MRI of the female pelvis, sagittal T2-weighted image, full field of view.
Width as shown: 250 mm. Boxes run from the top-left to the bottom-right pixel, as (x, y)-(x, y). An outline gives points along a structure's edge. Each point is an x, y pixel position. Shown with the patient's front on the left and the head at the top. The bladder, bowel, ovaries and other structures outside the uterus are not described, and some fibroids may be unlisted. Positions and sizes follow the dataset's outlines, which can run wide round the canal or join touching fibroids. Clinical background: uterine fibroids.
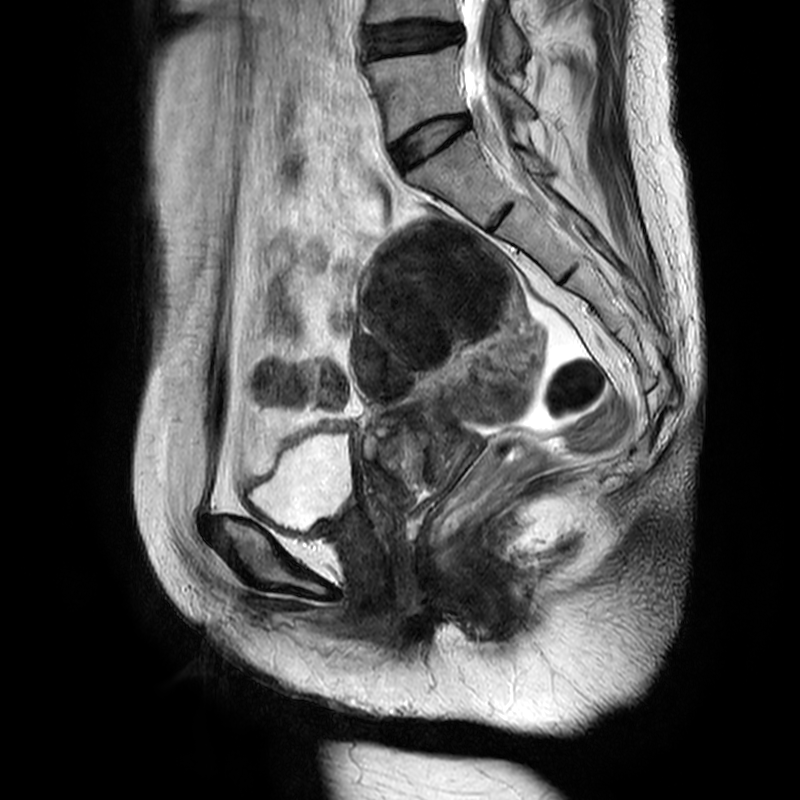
Level: through the endocervical canal, with the endometrium out of plane. This slice shows at least two myomas. Myoma 1: 6.2 x 4.4 cm, intramural/subserosal, T2 hypointense to the myometrium. Myoma 2: 8 x 6 mm. Myoma 1 bulges the serosal contour. At least three nabothian cysts are seen, the largest 7 mm.
The uterus occupies outline (432, 219) (482, 233) (513, 268) (523, 302) (542, 325) (542, 375) (515, 421) (462, 420) (472, 445) (467, 454) (428, 495) (399, 506) (364, 476) (369, 417) (349, 361) (361, 333) (358, 294) (369, 260) (393, 235).
The endocervical canal is seen at outline (405, 426) (411, 430) (419, 444) (422, 456) (421, 474) (430, 490) (430, 493) (421, 500) (417, 500) (403, 482) (387, 470) (379, 455) (382, 443) (400, 433).
Myoma 1 occupies outline (442, 220) (471, 231) (498, 257) (512, 278) (511, 299) (495, 329) (453, 344) (442, 363) (415, 375) (403, 397) (377, 403) (360, 393) (352, 354) (355, 339) (368, 333) (363, 297) (372, 267) (404, 235).
Myoma 2 occupies box (484, 387)-(507, 408).
Nabothian cyst 1: box (364, 436)-(376, 458).
Nabothian cyst 2 occupies box (417, 432)-(428, 448).
Nabothian cyst 3 occupies box (376, 429)-(384, 435).